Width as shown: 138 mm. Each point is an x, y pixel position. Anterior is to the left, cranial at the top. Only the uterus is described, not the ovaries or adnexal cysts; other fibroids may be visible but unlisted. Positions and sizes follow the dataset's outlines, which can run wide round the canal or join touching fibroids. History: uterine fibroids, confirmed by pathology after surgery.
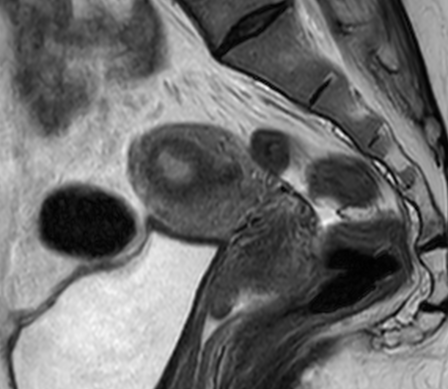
Pelvic MRI, T2-weighted sagittal section, close-up.
Level: through the endometrial canal. An 8 x 6 mm intramural fibroid is seen in the posterior body at (230, 173). The distance from it to the endometrium is 8 mm.